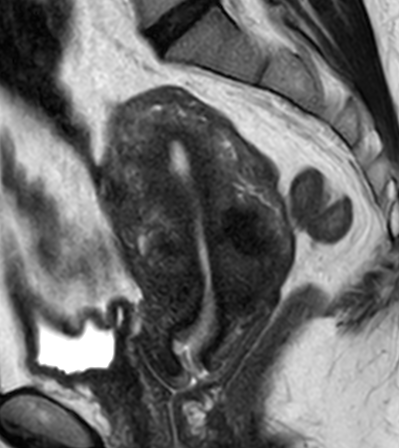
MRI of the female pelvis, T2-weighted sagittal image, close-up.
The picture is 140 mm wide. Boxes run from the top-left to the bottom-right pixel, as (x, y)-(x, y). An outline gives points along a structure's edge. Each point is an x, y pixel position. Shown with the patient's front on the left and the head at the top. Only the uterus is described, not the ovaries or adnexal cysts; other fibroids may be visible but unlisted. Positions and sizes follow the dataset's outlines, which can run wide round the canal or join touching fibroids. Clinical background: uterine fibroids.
Level: along the endocervical canal and up the endometrial canal. Three leiomyomas are recorded on this image. Leiomyoma 1 at (248, 234): 25 x 15 mm, in the posterior body just above the isthmus, T2 hypointense to the myometrium. Leiomyoma 2 at (116, 192): 10 x 8 mm, high in the anterior body, near the fundus, T2 hypointense to the myometrium. Leiomyoma 3 at (172, 250): 9 x 6 mm, in the anterior body just above the isthmus.